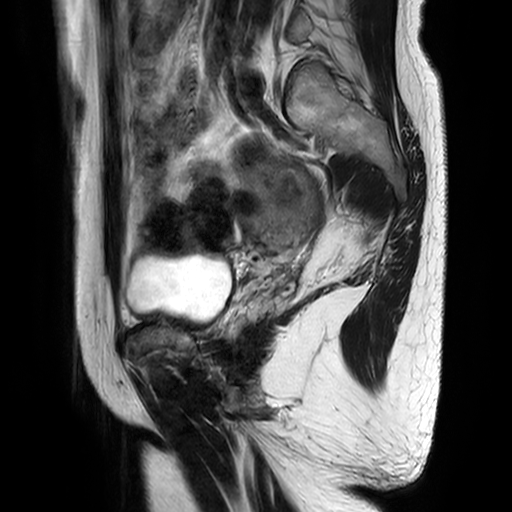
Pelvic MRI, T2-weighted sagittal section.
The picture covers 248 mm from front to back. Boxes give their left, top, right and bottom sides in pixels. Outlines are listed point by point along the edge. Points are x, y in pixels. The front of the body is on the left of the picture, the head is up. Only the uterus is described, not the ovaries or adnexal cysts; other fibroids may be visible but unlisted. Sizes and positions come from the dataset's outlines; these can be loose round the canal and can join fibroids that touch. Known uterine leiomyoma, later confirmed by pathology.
This image runs through the myometrium, at the margin of the endometrial canal. This slice shows at least two leiomyomas. Leiomyoma 1: 14 x 12 mm, in the fundus. Leiomyoma 2: 14 x 10 mm, intramural/subserosal, in the anterior body. Both are T2 hypointense to the myometrium. Leiomyoma 1 is larger on neighboring slices.
[{"name": "uterus", "at": "outline (254, 132) (262, 132) (279, 151) (297, 158) (319, 189) (322, 225) (294, 245) (261, 248) (238, 226) (235, 193) (243, 184) (228, 147)"}, {"name": "endometrium", "at": "box left=289, top=182, right=290, bottom=189"}, {"name": "leiomyoma 1", "at": "outline (255, 139) (259, 140) (266, 146) (267, 152) (264, 158) (259, 162) (254, 164) (247, 163) (243, 160) (239, 152) (243, 143)"}, {"name": "leiomyoma 2", "at": "outline (238, 189) (249, 192) (256, 199) (257, 208) (254, 212) (246, 215) (237, 207) (235, 193)"}]